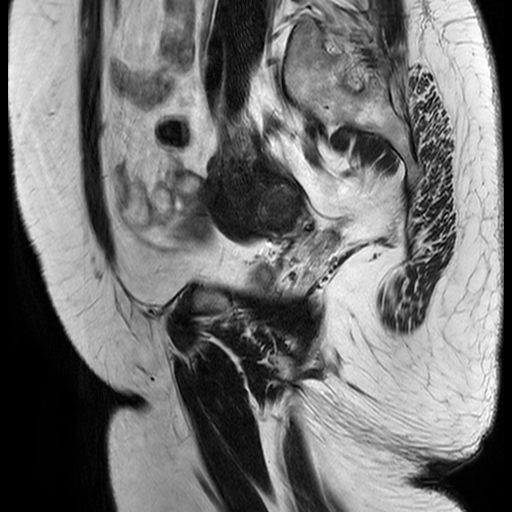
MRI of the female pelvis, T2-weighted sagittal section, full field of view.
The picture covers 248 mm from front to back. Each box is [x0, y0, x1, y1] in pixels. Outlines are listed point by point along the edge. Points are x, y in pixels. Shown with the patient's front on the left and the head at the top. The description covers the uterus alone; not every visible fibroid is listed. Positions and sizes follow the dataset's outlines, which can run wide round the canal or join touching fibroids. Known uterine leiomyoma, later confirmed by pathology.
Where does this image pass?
Level: through the lateral part of the uterus.
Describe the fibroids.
An intramural leiomyoma at (280, 209) measures 2.2 x 2.0 cm.
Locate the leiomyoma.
Box [260, 189, 301, 231].